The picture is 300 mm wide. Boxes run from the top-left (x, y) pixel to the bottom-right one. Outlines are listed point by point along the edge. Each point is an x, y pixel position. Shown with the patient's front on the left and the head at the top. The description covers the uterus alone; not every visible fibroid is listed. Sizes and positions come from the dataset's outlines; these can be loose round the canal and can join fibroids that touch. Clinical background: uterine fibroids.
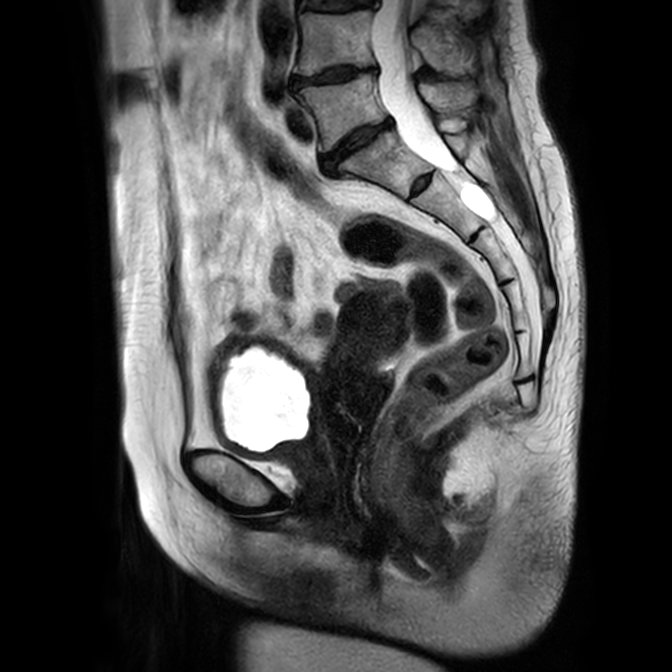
Pelvic MRI, sagittal T2-weighted image, whole slice.
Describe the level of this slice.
Level: through the endocervical canal, with the endometrium out of plane.
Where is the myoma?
Box (337, 291) to (379, 331).
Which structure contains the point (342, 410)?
Endocervical canal.
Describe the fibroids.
A 23 x 14 mm intramural/subserosal myoma is seen at (360, 309). It lies mostly within the myometrium and has a subserosal part.